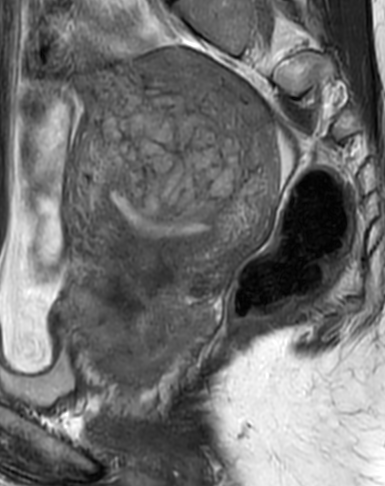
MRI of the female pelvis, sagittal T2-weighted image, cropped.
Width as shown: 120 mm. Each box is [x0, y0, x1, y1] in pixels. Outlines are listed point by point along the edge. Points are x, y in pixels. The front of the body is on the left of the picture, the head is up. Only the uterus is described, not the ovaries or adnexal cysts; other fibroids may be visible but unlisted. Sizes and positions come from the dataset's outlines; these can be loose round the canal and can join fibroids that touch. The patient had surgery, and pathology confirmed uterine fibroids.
Findings: This image runs through the body of the uterus and its endometrium. At least two fibroids are seen. Fibroid 1 at (179, 154): 6.3 x 4.4 cm, transmural (submucosal/subserosal), T2 isointense to the myometrium. Fibroid 2 at (123, 300): 2.1 x 1.4 cm, T2 hypointense to the myometrium. Fibroid 1 takes up nearly the full thickness of the myometrium, from endometrium to serosa.
Impression: Multiple uterine fibroids, the largest 6.3 x 4.4 cm in this plane.